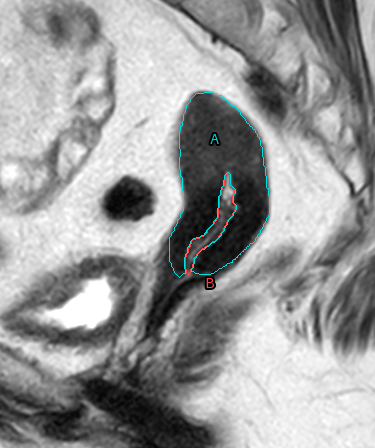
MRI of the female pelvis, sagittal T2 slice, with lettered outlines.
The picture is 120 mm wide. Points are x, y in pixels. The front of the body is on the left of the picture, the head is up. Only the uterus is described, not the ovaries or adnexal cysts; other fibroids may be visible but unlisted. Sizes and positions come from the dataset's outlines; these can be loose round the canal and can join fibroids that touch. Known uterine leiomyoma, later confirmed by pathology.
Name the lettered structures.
A: myometrium and cervical stroma
B: endometrial and endocervical canal
The slice passes through the endometrial and endocervical canals.